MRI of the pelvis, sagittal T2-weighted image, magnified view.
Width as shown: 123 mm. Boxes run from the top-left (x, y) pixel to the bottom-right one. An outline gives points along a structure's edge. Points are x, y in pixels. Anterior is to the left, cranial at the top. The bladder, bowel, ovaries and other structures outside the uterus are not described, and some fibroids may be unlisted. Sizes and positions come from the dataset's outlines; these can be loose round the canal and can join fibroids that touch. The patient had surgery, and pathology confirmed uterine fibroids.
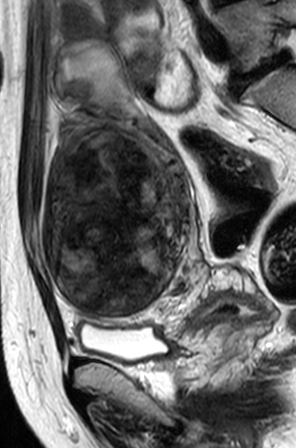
Findings: The plane lies through the lateral part of the uterus, away from the endometrium. There is a 76 x 56 mm intramural/subserosal fibroid.
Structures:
- Uterus: outline 83,104 148,118 174,148 189,184 187,236 175,271 153,300 129,313 82,308 57,287 44,259 42,220 61,122
- Fibroid: outline 107,132 136,141 165,169 176,217 168,276 147,305 117,315 84,309 68,298 51,275 42,245 54,160 73,140
Impression: Intramural/subserosal uterine fibroid, 76 x 56 mm in this plane.